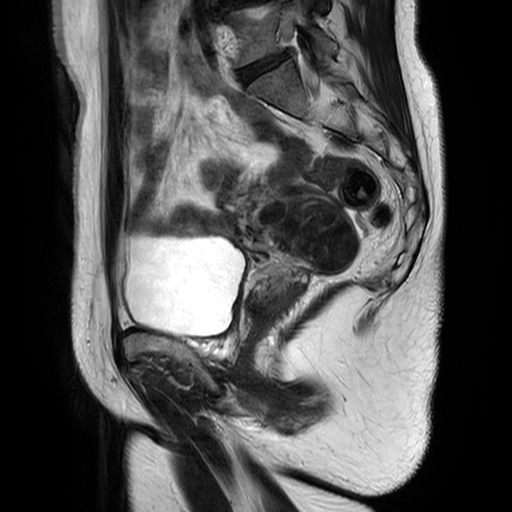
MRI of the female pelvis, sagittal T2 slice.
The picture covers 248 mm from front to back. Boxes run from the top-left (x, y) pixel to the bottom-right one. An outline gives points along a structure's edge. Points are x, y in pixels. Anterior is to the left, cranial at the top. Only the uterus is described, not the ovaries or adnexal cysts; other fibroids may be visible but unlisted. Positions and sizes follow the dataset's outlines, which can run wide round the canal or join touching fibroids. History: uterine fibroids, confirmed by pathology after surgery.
Level: through the lateral part of the uterus. This slice shows at least two myomas. Myoma 1 at (316, 233): 4.3 x 3.3 cm, intramural/subserosal. Myoma 2 at (268, 214): 1.5 x 1.0 cm, intramural. Both are T2 hypointense to the myometrium. Myoma 1 lies mostly within the myometrium and has a subserosal part.